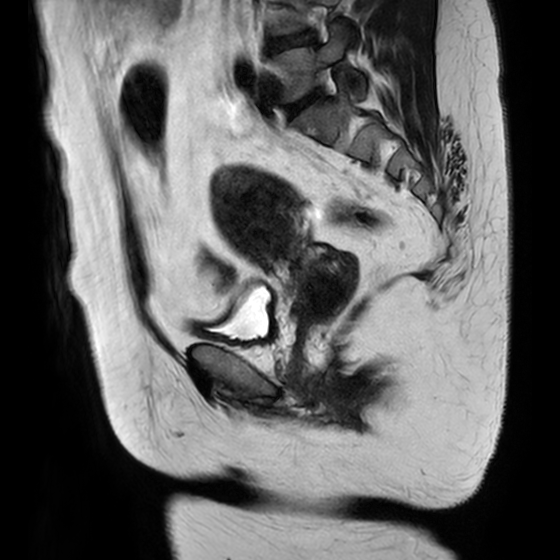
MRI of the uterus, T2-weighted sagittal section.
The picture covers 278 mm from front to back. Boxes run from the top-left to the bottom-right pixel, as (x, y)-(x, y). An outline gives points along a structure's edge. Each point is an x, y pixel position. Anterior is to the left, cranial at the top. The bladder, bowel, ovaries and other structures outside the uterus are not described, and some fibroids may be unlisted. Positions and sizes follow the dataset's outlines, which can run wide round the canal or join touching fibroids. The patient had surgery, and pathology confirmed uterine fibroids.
Level: through the lateral part of the uterus.
[{"name": "whole uterus (part 1)", "at": "box (212, 164)-(308, 269)"}, {"name": "whole uterus (part 2)", "at": "box (304, 257)-(352, 313)"}]